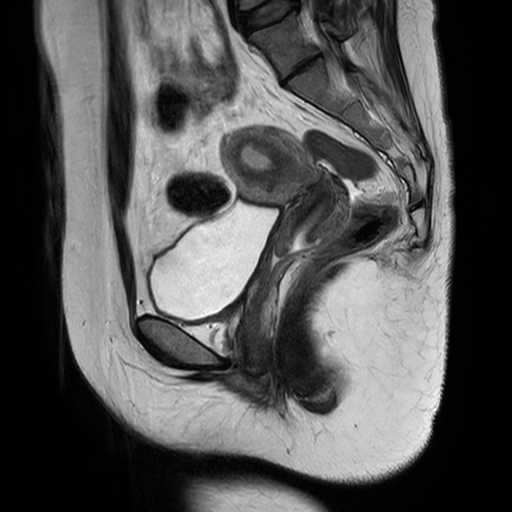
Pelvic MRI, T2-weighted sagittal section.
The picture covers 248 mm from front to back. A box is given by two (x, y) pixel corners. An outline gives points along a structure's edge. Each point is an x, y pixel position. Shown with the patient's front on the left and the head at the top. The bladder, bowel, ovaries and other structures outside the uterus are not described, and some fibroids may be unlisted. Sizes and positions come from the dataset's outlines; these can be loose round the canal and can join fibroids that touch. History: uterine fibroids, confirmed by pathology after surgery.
This image runs along the endocervical canal and up the endometrial canal. The uterus is anteverted. In this plane the uterus measures 7.3 x 5.4 cm.
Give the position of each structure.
The whole uterus occupies outline (253, 127) (290, 131) (341, 179) (348, 191) (349, 210) (336, 229) (315, 242) (276, 253) (274, 239) (283, 208) (245, 198) (219, 154) (219, 140) (225, 134).
The endocervical canal is seen at outline (323, 200) (325, 203) (320, 217) (305, 234) (305, 238) (301, 246) (293, 246) (292, 236) (294, 230) (320, 205).
The endometrium is seen at outline (247, 147) (261, 151) (272, 161) (272, 166) (262, 170) (250, 168) (243, 161) (241, 156) (242, 150).